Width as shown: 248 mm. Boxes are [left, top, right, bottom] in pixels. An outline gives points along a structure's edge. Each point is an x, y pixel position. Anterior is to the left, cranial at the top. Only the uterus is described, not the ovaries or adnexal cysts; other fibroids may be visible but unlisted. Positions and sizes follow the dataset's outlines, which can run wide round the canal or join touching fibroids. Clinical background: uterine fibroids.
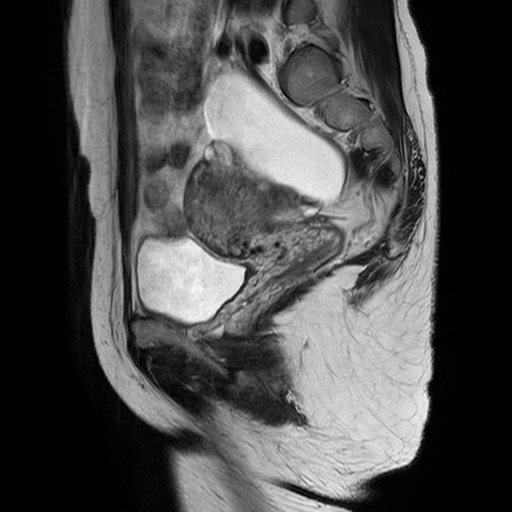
MRI of the female pelvis, T2-weighted sagittal image, whole slice.
The slice passes through the lateral part of the uterus, away from the endometrium.
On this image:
- Whole uterus: outline 201,159 240,170 267,212 267,227 251,237 249,254 242,258 216,256 195,236 185,216 187,183